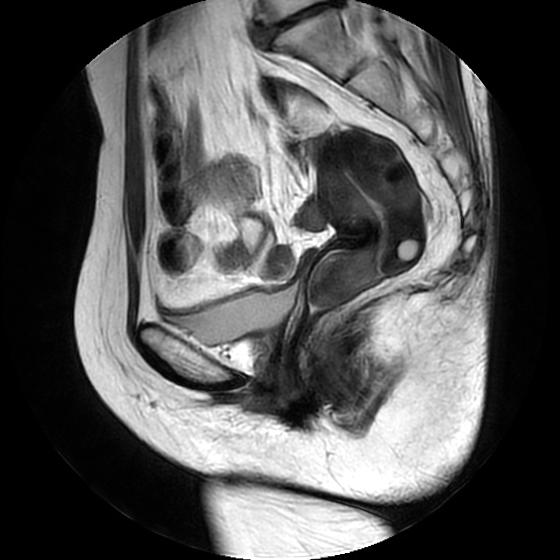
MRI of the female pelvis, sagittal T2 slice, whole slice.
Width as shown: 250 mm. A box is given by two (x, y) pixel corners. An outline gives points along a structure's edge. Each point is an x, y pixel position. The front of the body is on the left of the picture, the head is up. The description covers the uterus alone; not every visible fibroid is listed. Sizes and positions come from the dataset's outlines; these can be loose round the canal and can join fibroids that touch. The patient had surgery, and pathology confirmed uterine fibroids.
The plane lies along the endocervical canal and up the endometrial canal. Two fibroids are recorded on this image. Fibroid 1 at (385, 152): 11 x 8 mm, intramural, T2 isointense to the myometrium. Fibroid 2 at (394, 172): 10 x 8 mm, T2 hypointense to the myometrium. Fibroid 1 is larger on neighboring slices. There is a nabothian cyst of 11 mm.